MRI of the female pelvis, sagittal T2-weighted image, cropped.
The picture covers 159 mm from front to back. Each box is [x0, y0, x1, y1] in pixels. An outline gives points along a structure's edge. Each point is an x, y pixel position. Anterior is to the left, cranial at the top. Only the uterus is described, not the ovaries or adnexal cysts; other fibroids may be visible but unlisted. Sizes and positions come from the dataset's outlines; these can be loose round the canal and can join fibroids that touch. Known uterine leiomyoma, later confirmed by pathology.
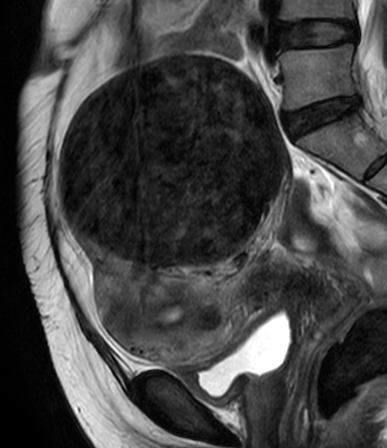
Findings: The plane lies through the body of the uterus and its endometrium. At least two leiomyomas are seen. Leiomyoma 1: 98 x 89 mm. Leiomyoma 2: 11 x 9 mm, intramural, in the anterior body. Both are T2 hypointense to the myometrium.
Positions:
- Uterus: outline 174,57 222,59 266,93 290,165 268,244 329,268 355,288 342,315 322,334 308,335 302,312 282,303 250,313 237,336 210,358 166,362 124,348 99,319 94,270 60,203 64,142 96,90 152,60
- Endometrial canal: box [159, 307, 181, 322]
- Leiomyoma 1: outline 174,57 212,57 234,65 266,93 284,145 287,166 276,203 249,242 225,260 122,258 79,238 61,208 61,152 82,105 118,76
- Leiomyoma 2: box [198, 304, 220, 328]
Impression: Multiple uterine leiomyomas, the largest 98 x 89 mm in this plane.